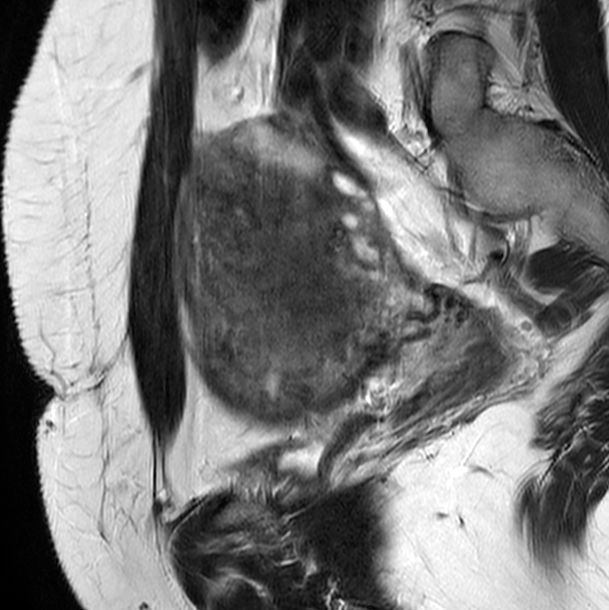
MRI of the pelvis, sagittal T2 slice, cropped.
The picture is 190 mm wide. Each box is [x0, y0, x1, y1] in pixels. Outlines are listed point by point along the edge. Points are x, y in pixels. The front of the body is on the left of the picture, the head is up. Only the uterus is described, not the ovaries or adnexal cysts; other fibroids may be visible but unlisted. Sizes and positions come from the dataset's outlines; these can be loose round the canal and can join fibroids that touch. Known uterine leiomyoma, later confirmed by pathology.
Level: through the lateral part of the uterus, away from the endometrium. There is a 2.9 x 2.3 cm fibroid. It is T2 isointense to the myometrium.
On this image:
- Uterus with any fibroids: box [180, 113, 416, 418]
- Fibroid: box [230, 308, 320, 378]